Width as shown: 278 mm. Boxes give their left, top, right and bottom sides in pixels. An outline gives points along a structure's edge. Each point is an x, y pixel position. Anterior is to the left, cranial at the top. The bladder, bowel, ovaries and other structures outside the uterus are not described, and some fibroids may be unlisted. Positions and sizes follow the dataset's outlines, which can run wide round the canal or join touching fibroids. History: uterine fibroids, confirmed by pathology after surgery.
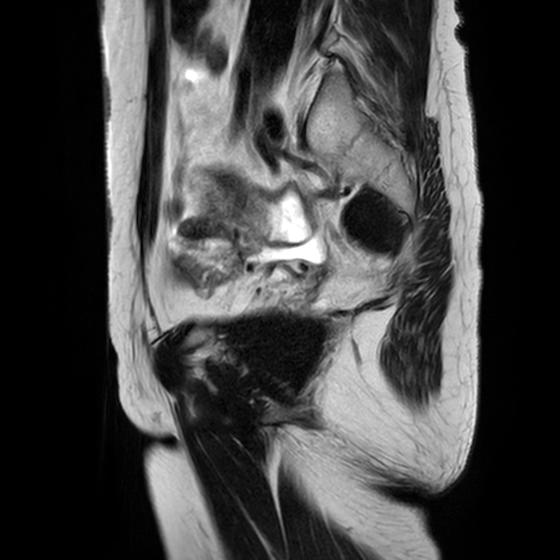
Pelvic MRI, sagittal T2-weighted image, full field of view.
Level: through a fibroid, away from the endometrium. There is a 1.3 x 1.2 cm fibroid at (174, 209). This slice cuts it off-center.